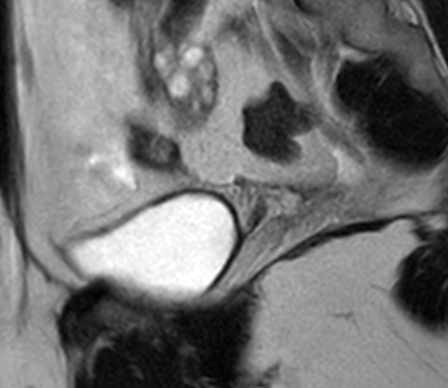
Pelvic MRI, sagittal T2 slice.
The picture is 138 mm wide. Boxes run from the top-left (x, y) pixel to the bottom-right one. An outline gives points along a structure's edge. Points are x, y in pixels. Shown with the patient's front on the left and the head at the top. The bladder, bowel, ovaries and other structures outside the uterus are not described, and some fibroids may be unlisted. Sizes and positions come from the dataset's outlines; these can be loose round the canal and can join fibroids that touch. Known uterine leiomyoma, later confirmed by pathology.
Level: through the lateral part of the uterus.
The uterus is seen at box (127, 125) to (181, 166).